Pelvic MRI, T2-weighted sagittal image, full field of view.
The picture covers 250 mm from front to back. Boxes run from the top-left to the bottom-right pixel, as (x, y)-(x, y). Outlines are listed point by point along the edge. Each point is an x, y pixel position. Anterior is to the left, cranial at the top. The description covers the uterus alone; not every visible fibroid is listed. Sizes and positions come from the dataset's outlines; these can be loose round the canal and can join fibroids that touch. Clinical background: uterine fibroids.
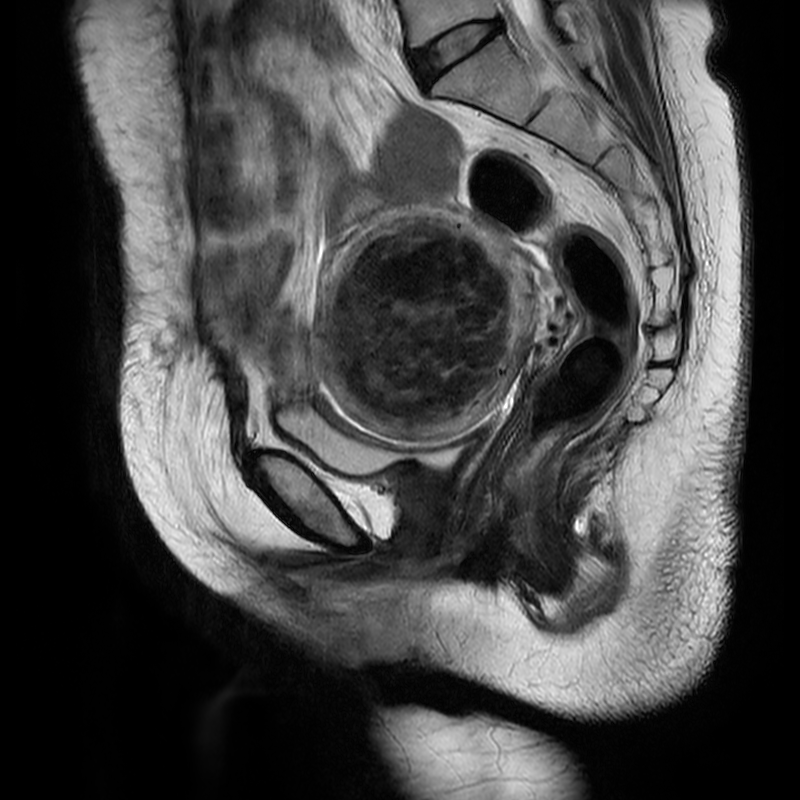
Findings: Level: through the lateral part of the uterus, away from the endometrium. A fibroid measures 6.3 x 5.8 cm. It is T2 hypointense to the myometrium.
On this image:
- Uterus with any fibroids: outline (417, 202) (471, 207) (515, 230) (531, 259) (539, 318) (524, 365) (494, 406) (450, 436) (400, 440) (374, 433) (339, 408) (315, 366) (311, 326) (329, 239) (371, 214)
- Fibroid: outline (422, 222) (481, 245) (505, 273) (513, 323) (491, 390) (457, 416) (410, 423) (377, 413) (351, 392) (334, 359) (331, 300) (365, 243)
Impression: Uterine fibroid, 6.3 x 5.8 cm in this plane.